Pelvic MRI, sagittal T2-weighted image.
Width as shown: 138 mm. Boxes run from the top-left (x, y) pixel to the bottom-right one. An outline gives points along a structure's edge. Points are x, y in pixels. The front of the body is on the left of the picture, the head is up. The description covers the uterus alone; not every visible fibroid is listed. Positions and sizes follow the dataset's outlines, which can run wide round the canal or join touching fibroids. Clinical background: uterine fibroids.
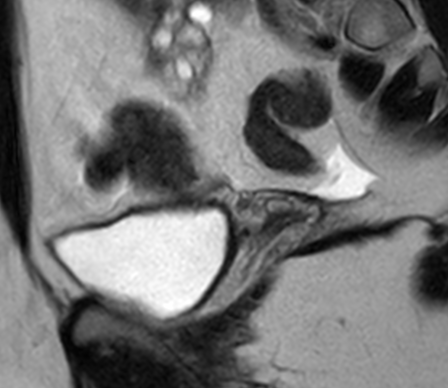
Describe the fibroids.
A myoma at (105, 166) measures 11 x 8 mm. It is hypointense to the myometrium on T2.
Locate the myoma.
Box (93, 149) to (121, 179).
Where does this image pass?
This image runs through the lateral part of the uterus, away from the endometrium.